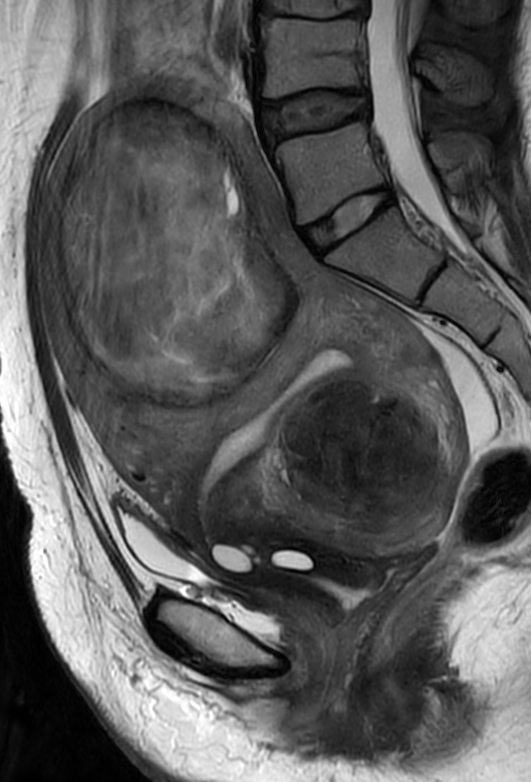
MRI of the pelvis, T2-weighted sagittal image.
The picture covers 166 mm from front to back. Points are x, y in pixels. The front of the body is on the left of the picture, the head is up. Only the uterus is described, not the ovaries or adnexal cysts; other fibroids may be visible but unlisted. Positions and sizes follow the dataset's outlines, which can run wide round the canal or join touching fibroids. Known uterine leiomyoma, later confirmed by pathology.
The slice passes through the endometrial and endocervical canals. The uterus is 182 x 113 mm on this image, fibroids included. At least two fibroids are seen. Fibroid 1: 97 x 70 mm, intramural, heterogeneous T2 signal. Fibroid 2: 56 x 44 mm, in the posterior uterine body, T2 hypointense to the myometrium. There are nabothian cysts, up to 14 mm.
Positions:
- Myometrium: (163, 453)
- Endometrial canal: (244, 441)
- Endocervical canal: (350, 598)
- Fibroid 1: (175, 291)
- Fibroid 2: (370, 462)
- Nabothian cyst 1: (231, 558)
- Nabothian cyst 2: (291, 559)
- Nabothian cyst 3: (246, 547)
- Nabothian cyst 4: (257, 560)